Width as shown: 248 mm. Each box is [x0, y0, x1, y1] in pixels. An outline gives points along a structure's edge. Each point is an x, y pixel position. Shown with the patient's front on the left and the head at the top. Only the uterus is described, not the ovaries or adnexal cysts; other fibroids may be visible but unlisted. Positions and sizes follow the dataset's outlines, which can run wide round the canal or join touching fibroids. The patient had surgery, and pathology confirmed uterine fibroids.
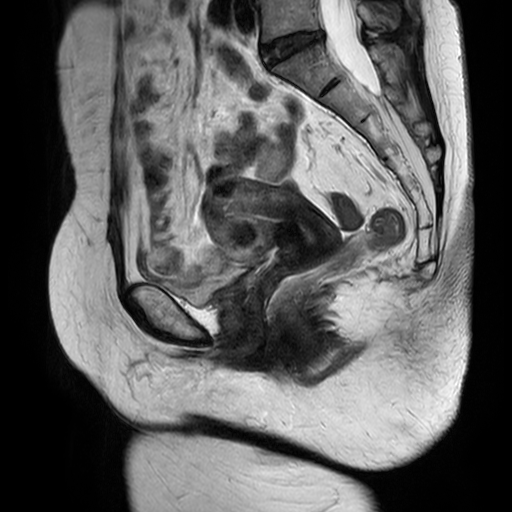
MRI of the pelvis, T2-weighted sagittal section, whole slice.
The slice passes along the endocervical canal and up the endometrial canal. The uterus is anteverted. The uterus is 69 x 46 mm on this image, fibroids included. At least four fibroids are seen. Fibroid 1: 13 x 12 mm, in the anterior uterine body, T2 hypointense to the myometrium. Fibroid 2: 12 x 8 mm, intramural, in the posterior fundus, T2 hypointense to the myometrium. Fibroid 3: 7 x 6 mm, intramural/subserosal, in the posterior isthmus. Fibroid 4: 5 x 3 mm, intramural, low in the anterior body, near the isthmus. Fibroid 1 is larger on neighboring slices.
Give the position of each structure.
Uterus with any fibroids: outline 232,177 277,186 291,182 327,217 336,240 324,253 290,265 279,260 275,245 250,259 233,261 212,238 202,211 205,189.
Endocervical canal: outline 298,222 306,226 314,234 315,241 312,243 306,243 304,231 298,225.
Endometrial canal: outline 227,213 255,214 290,220 275,222 245,214 225,216.
Fibroid 1 is seen at outline 240,222 249,222 255,230 255,239 245,246 237,245 233,239 234,228.
Fibroid 2: box [212, 181, 234, 197].
Fibroid 3 lies at box [281, 181, 294, 193].
Fibroid 4 is seen at box [252, 246, 260, 251].